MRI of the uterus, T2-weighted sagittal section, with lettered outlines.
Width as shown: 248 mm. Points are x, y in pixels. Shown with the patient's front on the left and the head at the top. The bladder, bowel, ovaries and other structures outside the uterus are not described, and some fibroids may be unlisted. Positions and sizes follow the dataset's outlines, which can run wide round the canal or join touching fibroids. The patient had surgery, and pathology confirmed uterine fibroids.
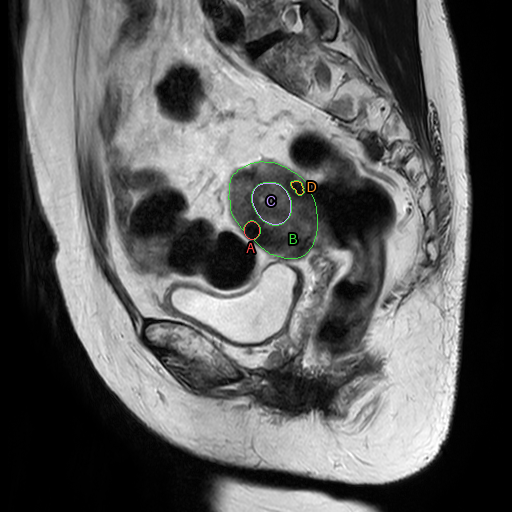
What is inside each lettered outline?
A: fibroid 2
B: myometrium
C: fibroid 1
D: fibroid 3
This image runs through the lateral part of the uterus. This slice shows at least three fibroids. Fibroid 1 at (271, 201): 22 x 18 mm, T2 isointense to the myometrium. Fibroid 2 at (251, 230): 9 x 8 mm, intramural/subserosal, T2 hypointense to the myometrium. Fibroid 3 at (296, 185): 8 x 6 mm, intramural.